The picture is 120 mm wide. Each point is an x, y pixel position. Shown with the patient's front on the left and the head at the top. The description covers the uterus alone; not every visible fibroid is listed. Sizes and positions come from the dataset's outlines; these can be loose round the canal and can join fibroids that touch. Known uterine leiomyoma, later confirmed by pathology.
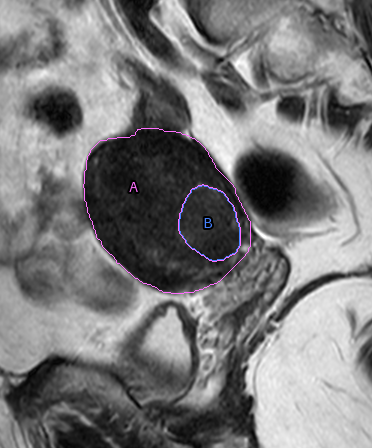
MRI of the female pelvis, sagittal T2 slice, with lettered outlines.
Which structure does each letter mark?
A: myometrium
B: myoma
This image runs through the lateral part of the uterus. There is a 25 x 19 mm intramural myoma at (207, 222).